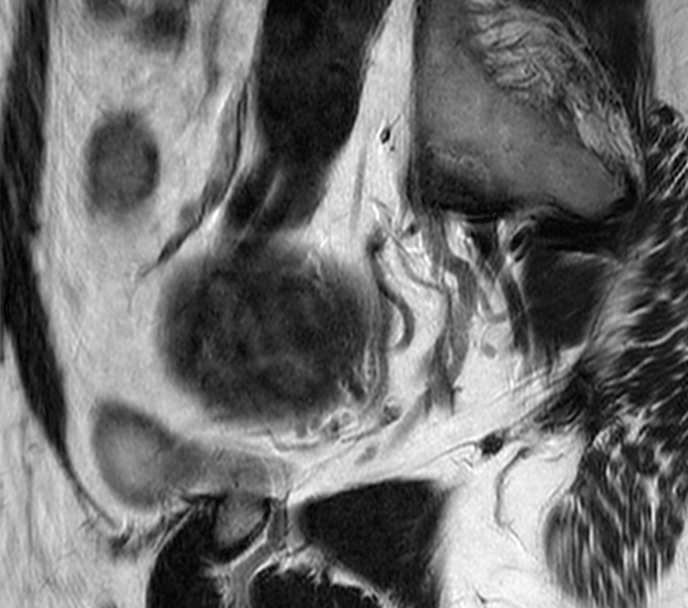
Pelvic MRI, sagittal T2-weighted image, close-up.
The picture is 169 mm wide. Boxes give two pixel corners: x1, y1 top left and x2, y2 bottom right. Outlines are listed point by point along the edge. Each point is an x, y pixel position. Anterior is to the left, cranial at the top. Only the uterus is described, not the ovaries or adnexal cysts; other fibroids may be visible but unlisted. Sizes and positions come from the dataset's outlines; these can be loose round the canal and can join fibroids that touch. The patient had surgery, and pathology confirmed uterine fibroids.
This image runs through a fibroid, away from the endometrium. There is a 5.3 x 4.4 cm myoma. It has heterogeneous T2 signal.
[{"name": "myoma", "at": "box x1=153 y1=247 x2=368 y2=425"}]